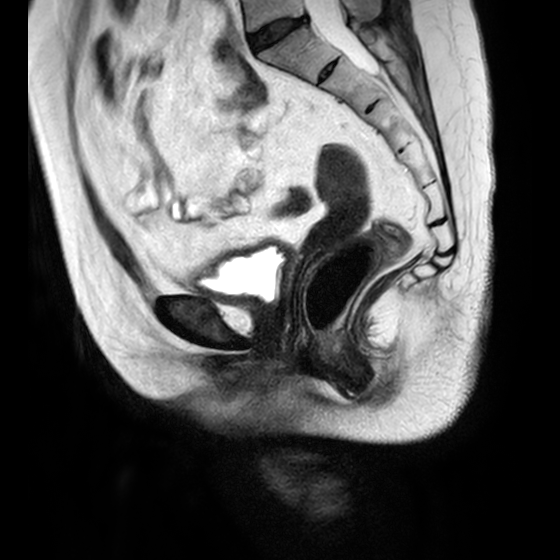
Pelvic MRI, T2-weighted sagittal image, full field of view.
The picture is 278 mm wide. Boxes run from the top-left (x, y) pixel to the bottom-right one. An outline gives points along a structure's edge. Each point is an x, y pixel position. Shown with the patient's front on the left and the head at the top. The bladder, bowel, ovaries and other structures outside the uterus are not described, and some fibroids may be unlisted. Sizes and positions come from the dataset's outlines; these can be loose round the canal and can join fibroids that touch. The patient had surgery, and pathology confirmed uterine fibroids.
The plane lies through the myometrium beside the endometrial canal.
On this image:
- Uterus with any fibroids: box (299, 142) to (370, 253)